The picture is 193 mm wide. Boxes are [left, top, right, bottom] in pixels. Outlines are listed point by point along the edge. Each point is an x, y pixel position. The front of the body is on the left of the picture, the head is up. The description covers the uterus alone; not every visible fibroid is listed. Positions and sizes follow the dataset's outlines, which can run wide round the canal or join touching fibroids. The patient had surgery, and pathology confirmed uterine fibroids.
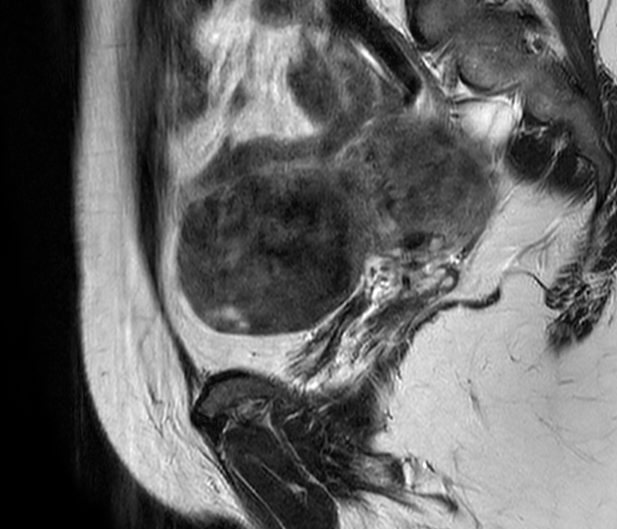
MRI of the female pelvis, sagittal T2 slice, close-up.
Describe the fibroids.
A 64 x 54 mm subserosal myoma is seen. More than half of it projects beyond the myometrium. It is T2 hypointense to the myometrium.
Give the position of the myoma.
Box [173, 164, 367, 334].
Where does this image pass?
The plane lies through the lateral part of the uterus.